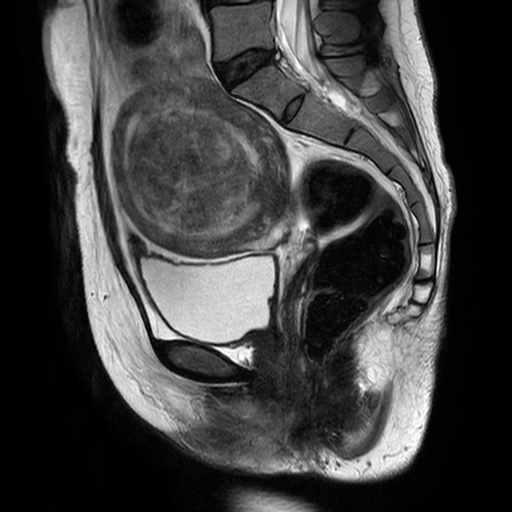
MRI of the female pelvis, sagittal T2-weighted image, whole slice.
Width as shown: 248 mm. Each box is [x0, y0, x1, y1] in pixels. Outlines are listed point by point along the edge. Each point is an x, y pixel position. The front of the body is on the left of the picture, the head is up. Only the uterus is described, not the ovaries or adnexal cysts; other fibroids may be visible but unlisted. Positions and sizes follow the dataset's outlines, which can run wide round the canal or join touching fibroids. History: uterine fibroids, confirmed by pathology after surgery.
The plane lies through the lateral part of the uterus. A fibroid measures 77 x 64 mm. It is heterogeneous on T2, with areas of lower and higher signal.